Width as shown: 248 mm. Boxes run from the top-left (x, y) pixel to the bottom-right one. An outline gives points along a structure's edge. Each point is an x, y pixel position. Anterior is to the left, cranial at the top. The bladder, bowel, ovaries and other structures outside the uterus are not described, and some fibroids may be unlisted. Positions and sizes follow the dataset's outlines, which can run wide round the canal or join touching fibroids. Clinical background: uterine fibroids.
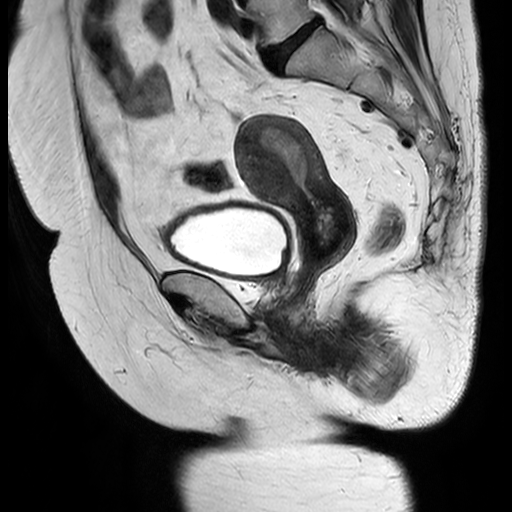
MRI of the female pelvis, T2-weighted sagittal section, full field of view.
Level: through the endometrial and endocervical canals. The uterus is anteverted. The uterus is 79 x 41 mm on this image, fibroids included. A fibroid in the anterior body just above the isthmus measures 35 x 16 mm. The endometrium is about 10 mm thick on this image.
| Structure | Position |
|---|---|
| uterus with any fibroids | outline 263,115 283,115 299,121 309,132 325,169 348,200 352,223 350,238 343,250 329,258 317,262 304,259 296,219 283,208 255,195 240,176 234,153 235,133 246,120 |
| endometrial and endocervical canal | outline 268,128 279,128 284,130 300,146 303,152 306,161 304,187 320,205 327,206 331,210 332,225 329,232 329,241 325,244 322,243 318,225 319,214 317,210 294,178 283,159 276,152 264,147 259,141 259,134 |
| fibroid | outline 249,156 262,158 282,170 296,201 294,209 256,190 248,183 243,160 |